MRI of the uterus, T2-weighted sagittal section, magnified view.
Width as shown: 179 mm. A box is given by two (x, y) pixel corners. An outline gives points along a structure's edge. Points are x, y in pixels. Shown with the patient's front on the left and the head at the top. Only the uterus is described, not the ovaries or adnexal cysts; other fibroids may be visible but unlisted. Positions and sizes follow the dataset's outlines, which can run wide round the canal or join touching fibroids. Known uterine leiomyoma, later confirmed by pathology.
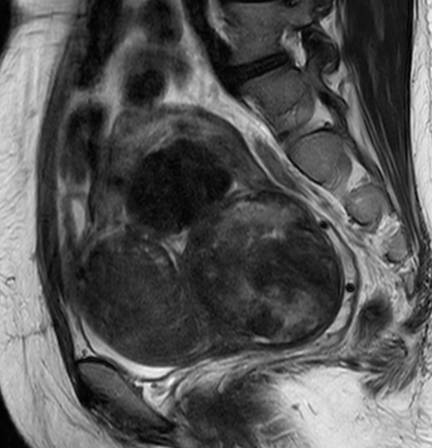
The slice passes through the lateral part of the uterus, away from the endometrium. At least four fibroids are seen. Fibroid 1: 67 x 62 mm, intramural/subserosal, heterogeneous T2 signal. Fibroid 2: 63 x 49 mm, intramural/subserosal. Fibroid 3: 47 x 36 mm, T2 hypointense to the myometrium. Fibroid 4: 9 x 8 mm. Fibroid 1 lies mostly within the myometrium and has a subserosal part.
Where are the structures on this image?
The uterus occupies box (75, 102)-(344, 368).
Fibroid 1 is seen at box (188, 192)-(338, 344).
Fibroid 2 occupies box (76, 230)-(203, 362).
Fibroid 3 occupies box (125, 138)-(233, 232).
Fibroid 4: box (106, 174)-(126, 191).